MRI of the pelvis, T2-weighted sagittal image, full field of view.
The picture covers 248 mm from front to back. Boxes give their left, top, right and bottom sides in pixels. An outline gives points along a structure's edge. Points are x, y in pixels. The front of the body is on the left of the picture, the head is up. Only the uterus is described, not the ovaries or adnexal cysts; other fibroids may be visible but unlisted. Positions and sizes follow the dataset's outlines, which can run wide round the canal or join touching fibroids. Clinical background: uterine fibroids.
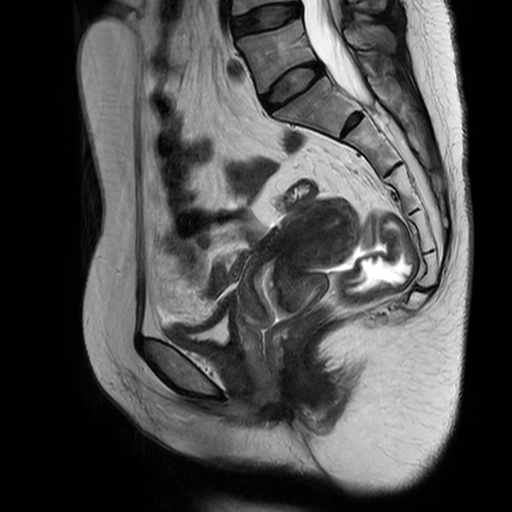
The plane lies through the endocervical canal and the edge of the endometrial canal. At least two fibroids are seen. Fibroid 1 at (345, 224): 5 x 4 mm. Fibroid 2 at (331, 211): 3 x 3 mm, in the anterior fundus. There is a nabothian cyst of 3 mm.